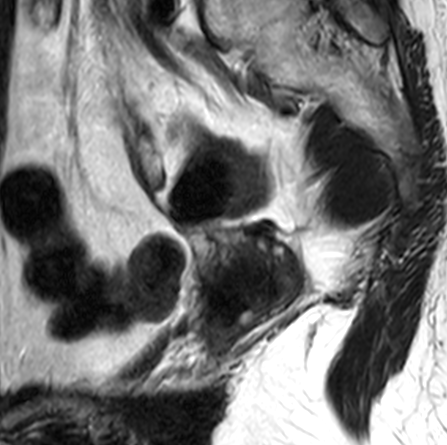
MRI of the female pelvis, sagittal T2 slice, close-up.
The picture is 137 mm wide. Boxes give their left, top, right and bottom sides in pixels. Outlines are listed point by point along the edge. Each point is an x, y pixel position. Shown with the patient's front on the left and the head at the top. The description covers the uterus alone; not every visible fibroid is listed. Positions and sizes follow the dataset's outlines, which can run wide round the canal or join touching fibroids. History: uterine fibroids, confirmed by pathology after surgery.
The plane lies through the cervix.
[{"name": "cervix", "at": "box left=203, top=244, right=297, bottom=336"}]